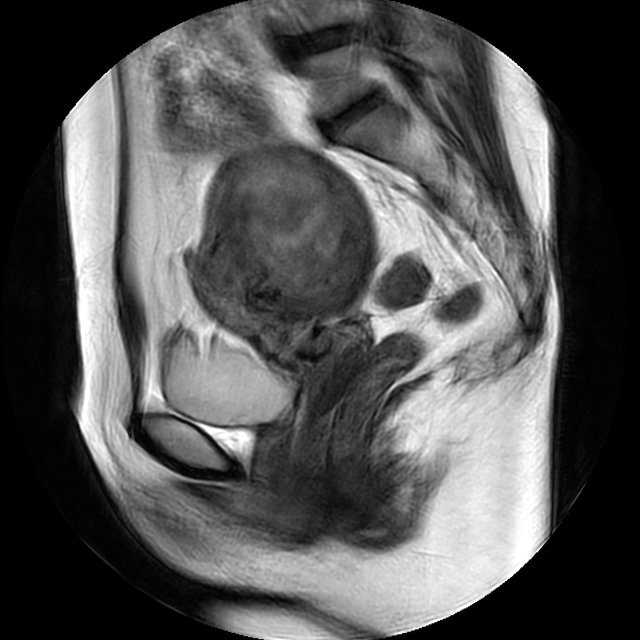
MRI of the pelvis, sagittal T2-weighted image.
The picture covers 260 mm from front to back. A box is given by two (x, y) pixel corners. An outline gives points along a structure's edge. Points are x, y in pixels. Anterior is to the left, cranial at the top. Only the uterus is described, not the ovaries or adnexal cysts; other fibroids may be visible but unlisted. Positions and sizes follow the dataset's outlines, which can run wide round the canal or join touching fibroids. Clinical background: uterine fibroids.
Findings: The slice passes through the lateral part of the uterus. An intramural leiomyoma measures 6.2 x 4.7 cm.
Structures:
- Uterus: outline (273, 143) (309, 145) (343, 170) (363, 193) (377, 235) (373, 285) (355, 308) (326, 322) (325, 354) (297, 374) (267, 363) (246, 339) (208, 316) (185, 264) (187, 250) (201, 242) (205, 231) (205, 197) (215, 171) (237, 152)
- Leiomyoma: outline (272, 163) (309, 171) (356, 205) (364, 254) (344, 290) (315, 298) (287, 294) (240, 236) (229, 212) (230, 198) (243, 177)
Impression: Intramural uterine leiomyoma, 6.2 x 4.7 cm in this plane.